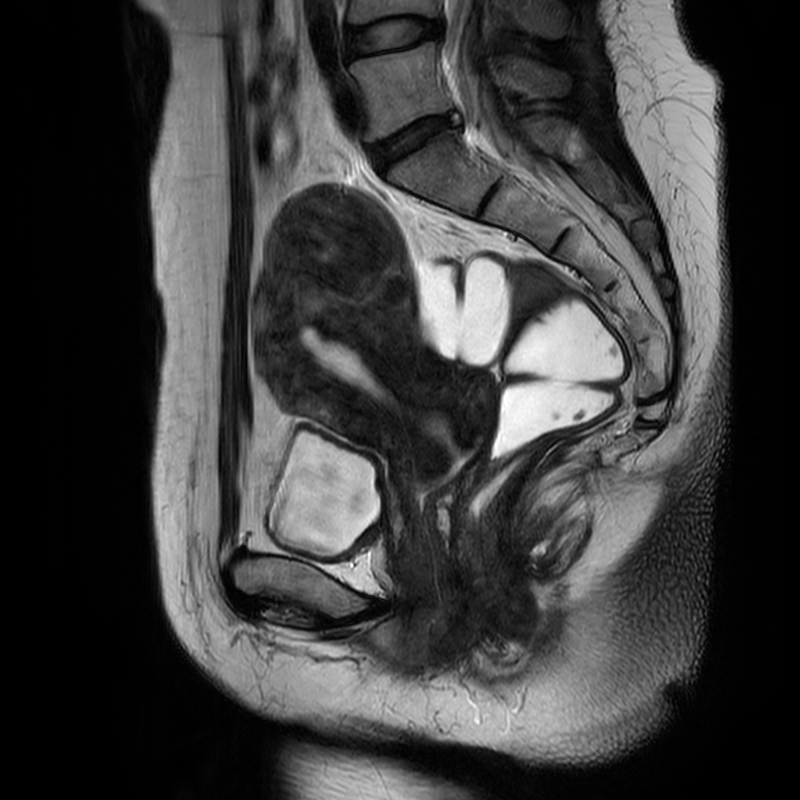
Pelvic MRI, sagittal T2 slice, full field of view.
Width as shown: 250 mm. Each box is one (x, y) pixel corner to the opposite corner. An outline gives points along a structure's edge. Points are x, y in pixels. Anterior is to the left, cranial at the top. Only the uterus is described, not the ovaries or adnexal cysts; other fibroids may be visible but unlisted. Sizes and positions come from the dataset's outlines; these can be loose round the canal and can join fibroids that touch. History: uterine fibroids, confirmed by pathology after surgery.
Findings: The slice passes through the endometrial and endocervical canals. Anteverted uterus. At least two fibroids are seen. Fibroid 1 at (331, 239): 3.8 x 3.7 cm, intramural/subserosal, in the posterior fundus, T2 isointense to the myometrium. Fibroid 2 at (396, 289): 9 x 7 mm, intramural, in the posterior uterine body. Endometrial thickness is about 8 mm here.
Impression: Uterine fibroids; the largest on this image measures 3.8 x 3.7 cm.